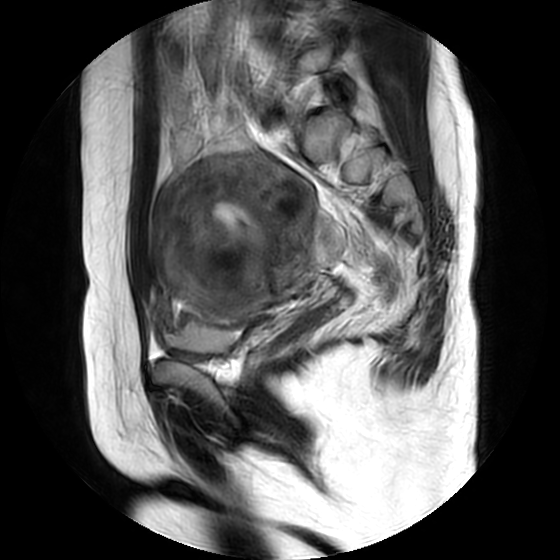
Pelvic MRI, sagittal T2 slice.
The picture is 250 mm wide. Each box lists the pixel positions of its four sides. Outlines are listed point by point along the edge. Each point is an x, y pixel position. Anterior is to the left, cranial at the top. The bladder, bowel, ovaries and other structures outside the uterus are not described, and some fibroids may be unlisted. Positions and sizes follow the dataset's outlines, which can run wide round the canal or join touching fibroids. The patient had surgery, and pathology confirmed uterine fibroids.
The slice passes through the body of the uterus and its endometrium. This slice shows at least four leiomyomas. Leiomyoma 1: 1.8 x 1.6 cm, intramural, in the posterior uterine body, T2 hypointense to the myometrium. Leiomyoma 2: 1.2 x 1.0 cm, in the anterior uterine body, T2 hypointense to the myometrium. Leiomyoma 3: 9 x 5 mm, intramural, at the anterior fundus. Leiomyoma 4: 6 x 4 mm, intramural, high in the posterior body, near the fundus. Endometrial thickness is about 9 mm here.
Uterus: outline (238, 148) (259, 150) (309, 184) (318, 206) (343, 230) (344, 245) (336, 264) (328, 270) (319, 267) (314, 282) (298, 297) (225, 322) (186, 305) (157, 282) (152, 269) (154, 208) (168, 176) (205, 155).
The endometrial canal occupies outline (222, 203) (239, 208) (257, 226) (261, 238) (259, 255) (261, 283) (256, 288) (250, 288) (244, 283) (249, 268) (250, 246) (248, 242) (242, 237) (231, 237) (225, 226) (214, 217) (215, 206).
Leiomyoma 1 is seen at outline (285, 180) (301, 182) (310, 190) (302, 207) (295, 213) (293, 218) (290, 219) (286, 213) (277, 208) (278, 201) (283, 197) (292, 195) (288, 190) (278, 186).
Leiomyoma 2: box left=213, top=252, right=239, bottom=270.
Leiomyoma 3 lies at box left=202, top=182, right=218, bottom=195.
Leiomyoma 4: box left=260, top=191, right=270, bottom=202.